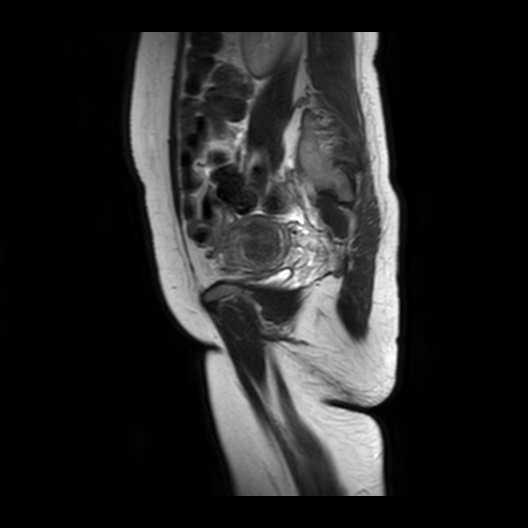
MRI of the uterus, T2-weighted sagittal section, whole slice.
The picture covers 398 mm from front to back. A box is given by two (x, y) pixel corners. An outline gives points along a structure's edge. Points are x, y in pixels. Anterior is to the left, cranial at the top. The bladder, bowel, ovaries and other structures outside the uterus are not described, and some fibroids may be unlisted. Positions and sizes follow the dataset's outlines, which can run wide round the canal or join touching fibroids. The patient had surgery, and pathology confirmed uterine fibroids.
This image runs through the lateral part of the uterus, away from the endometrium. A 34 x 32 mm fibroid is seen. It is T2 hypointense to the myometrium.
The uterus with any fibroids lies at box (220, 217)-(289, 268).
The fibroid lies at box (240, 223)-(280, 263).